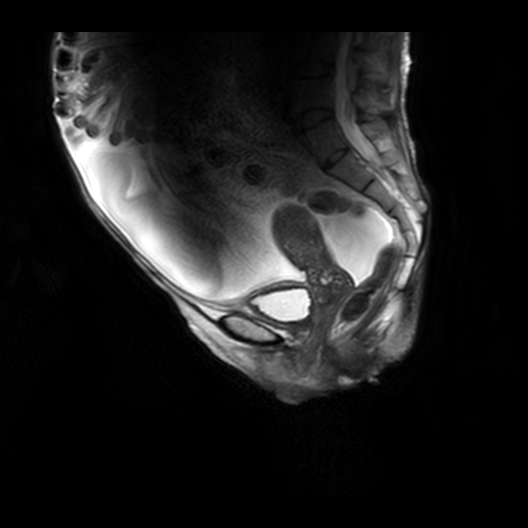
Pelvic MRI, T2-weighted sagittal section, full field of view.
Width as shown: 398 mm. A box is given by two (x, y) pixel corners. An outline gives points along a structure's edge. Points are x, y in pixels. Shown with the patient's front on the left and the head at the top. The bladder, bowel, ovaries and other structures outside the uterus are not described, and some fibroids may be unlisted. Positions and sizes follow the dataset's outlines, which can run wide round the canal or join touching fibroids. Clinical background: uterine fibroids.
The plane lies through the myometrium, with the endometrium out of plane.
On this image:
- Whole uterus: box (270, 202)-(328, 270)